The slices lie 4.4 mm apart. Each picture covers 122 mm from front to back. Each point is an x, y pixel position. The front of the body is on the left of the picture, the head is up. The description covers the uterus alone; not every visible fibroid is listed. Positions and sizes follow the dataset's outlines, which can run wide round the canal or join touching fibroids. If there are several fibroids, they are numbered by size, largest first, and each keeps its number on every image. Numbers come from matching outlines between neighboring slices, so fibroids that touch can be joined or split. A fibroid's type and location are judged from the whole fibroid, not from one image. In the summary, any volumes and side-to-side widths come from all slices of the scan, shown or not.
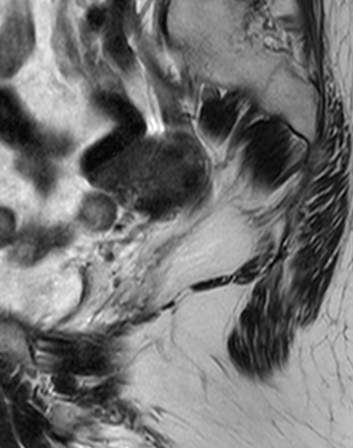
MRI of the pelvis: 10 sagittal T2 slices, from the patient's right to left.
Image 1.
Level: through the right lateral part of the uterus. Two leiomyomas are recorded on this image. Leiomyoma 1 at (155, 204): 17 x 10 mm, low in the posterior body, near the isthmus. Leiomyoma 5 at (195, 176): 13 x 8 mm, intramural, at the posterior fundus. Both are hypointense to the myometrium on T2.
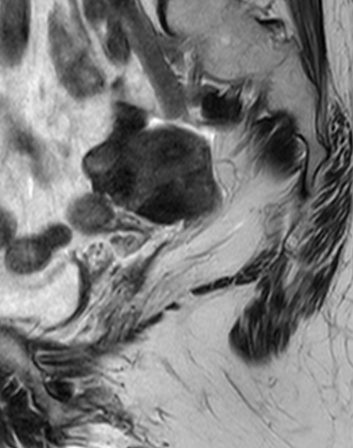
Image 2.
This image runs through the edge of the endometrial canal. Two leiomyomas are recorded on this image. Leiomyoma 1 at (165, 206): 19 x 14 mm, in the posterior body just above the isthmus. Leiomyoma 3 at (120, 182): 13 x 11 mm, intramural/subserosal. Both are T2 hypointense to the myometrium.
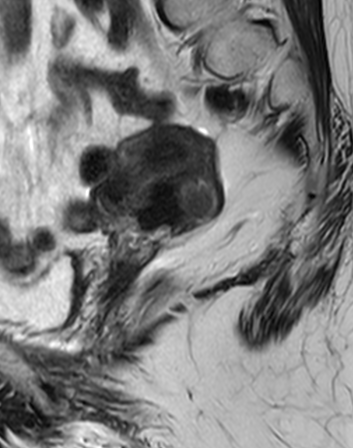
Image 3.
This image runs through the myometrium, at the margin of the endometrial canal. This slice shows at least three leiomyomas. Leiomyoma 1 at (162, 210): 18 x 16 mm, low in the posterior body, near the isthmus, T2 hypointense to the myometrium. Leiomyoma 2 at (197, 196): 13 x 11 mm, intramural, in the posterior body just below the fundus, T2 isointense to the myometrium. Leiomyoma 3 at (116, 189): 13 x 11 mm, intramural/subserosal, T2 hypointense to the myometrium.
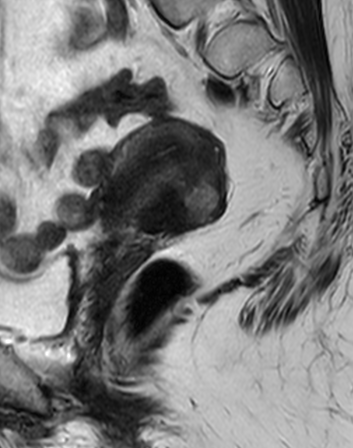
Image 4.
The slice passes through the myometrium, at the margin of the endometrial canal. One leiomyoma is recorded on this image. Leiomyoma 1 at (169, 214): 30 x 18 mm, in the posterior body just above the isthmus.
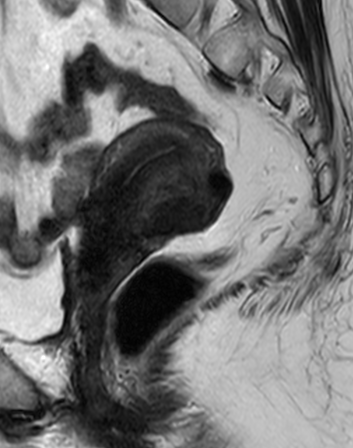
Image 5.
This image runs through the body of the uterus and its endometrium. At least two leiomyomas are seen. Leiomyoma 1 at (181, 216): 23 x 15 mm, in the posterior body just above the isthmus. Leiomyoma 4 at (220, 183): 10 x 10 mm, intramural/subserosal, at the posterior fundus. Both are hypointense to the myometrium on T2.
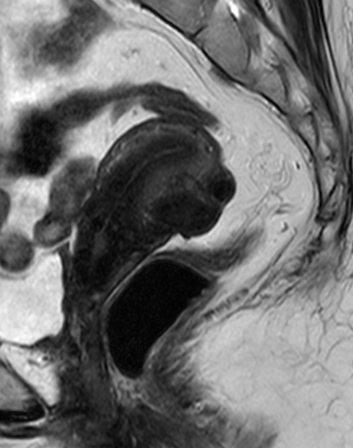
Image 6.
The slice passes through the body of the uterus and its endometrium. Two leiomyomas are recorded on this image. Leiomyoma 1 at (188, 210): 23 x 14 mm, low in the posterior body, near the isthmus, T2 hypointense to the myometrium. Leiomyoma 4 at (221, 190): 9 x 8 mm, intramural/subserosal, at the posterior fundus.
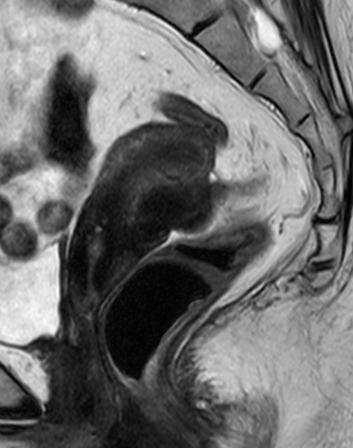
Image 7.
This image runs through the endocervical canal, with the endometrium out of plane. At least one leiomyoma is seen. Leiomyoma 1 at (171, 207): 31 x 20 mm, in the posterior body just above the isthmus, T2 hypointense to the myometrium.
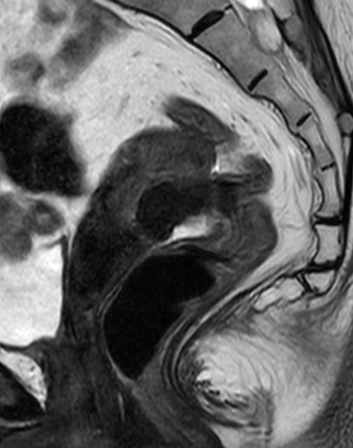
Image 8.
The plane lies through the myometrium beside the endometrial canal. One leiomyoma is recorded on this image. Leiomyoma 1 at (161, 207): 28 x 18 mm, low in the posterior body, near the isthmus, T2 hypointense to the myometrium.
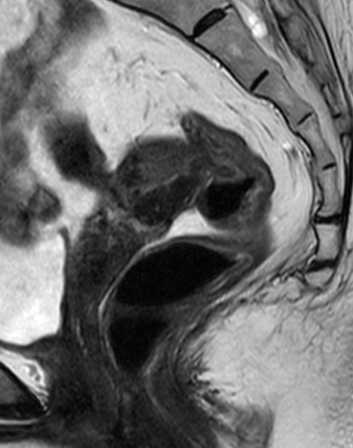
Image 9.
Level: through the left lateral part of the uterus, away from the endometrium. This slice shows at least two leiomyomas. Leiomyoma 1 at (164, 203): 25 x 14 mm, in the posterior body just above the isthmus. Leiomyoma 6 at (133, 176): 11 x 9 mm, intramural, in the left lateral uterine body. Both are T2 hypointense to the myometrium.
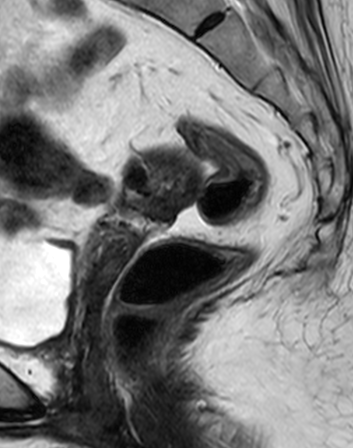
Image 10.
The slice passes through the left lateral part of the uterus, away from the endometrium. At least one leiomyoma is seen. Leiomyoma 6 at (136, 182): 9 x 8 mm, intramural, in the left lateral body, T2 hypointense to the myometrium.
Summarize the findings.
Six leiomyomas are numbered. Leiomyoma 1, the largest (image 7): 31 x 20 mm, in the posterior body just above the isthmus, T2 hypointense to the myometrium. Leiomyoma 2 (image 3): 13 x 11 mm, intramural, high in the posterior body, near the fundus, T2 isointense to the myometrium. Leiomyoma 3 (image 2): 13 x 11 mm, intramural/subserosal, T2 hypointense to the myometrium. The leiomyomas together take up about 12 mL. Pathology after surgery confirmed uterine fibroids.